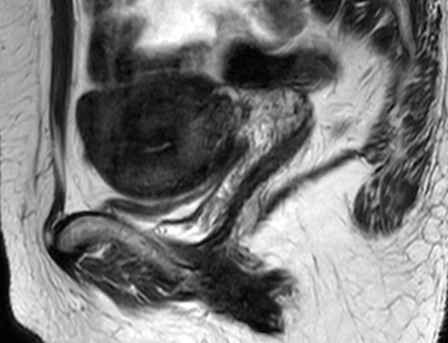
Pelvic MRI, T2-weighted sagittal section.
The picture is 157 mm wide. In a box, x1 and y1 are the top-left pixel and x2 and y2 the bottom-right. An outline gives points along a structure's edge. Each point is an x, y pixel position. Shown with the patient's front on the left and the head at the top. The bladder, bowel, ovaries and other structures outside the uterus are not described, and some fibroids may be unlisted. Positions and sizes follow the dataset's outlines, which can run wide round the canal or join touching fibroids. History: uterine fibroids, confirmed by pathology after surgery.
Level: through the uterine canal. There is an 8 x 6 mm leiomyoma at (92, 107). This slice cuts it off-center.